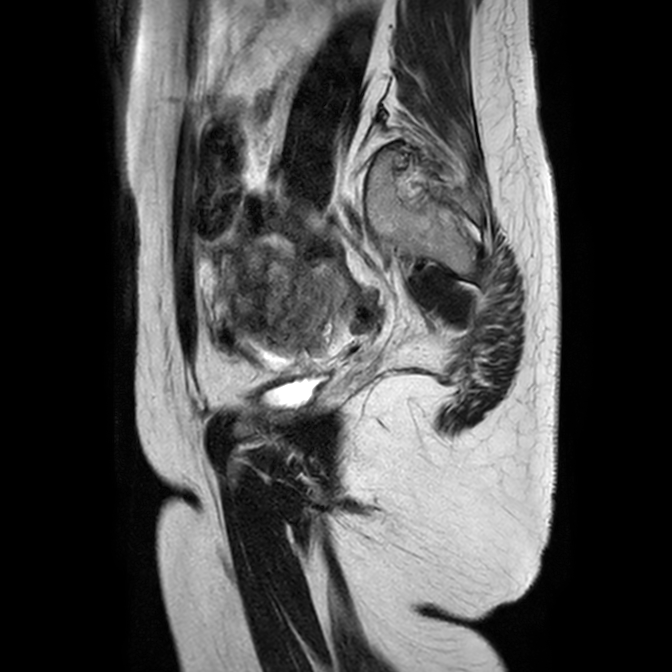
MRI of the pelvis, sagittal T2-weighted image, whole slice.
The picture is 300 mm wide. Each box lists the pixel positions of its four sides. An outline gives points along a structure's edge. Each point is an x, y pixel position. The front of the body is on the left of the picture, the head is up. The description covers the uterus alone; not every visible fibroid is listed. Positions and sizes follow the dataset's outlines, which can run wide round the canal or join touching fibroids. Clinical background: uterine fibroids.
This image runs through a fibroid, away from the endometrium. There is a 61 x 42 mm leiomyoma. This slice cuts it off-center. It is heterogeneous on T2, with areas of lower and higher signal.
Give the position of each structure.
Leiomyoma: box left=226, top=242, right=333, bottom=357.